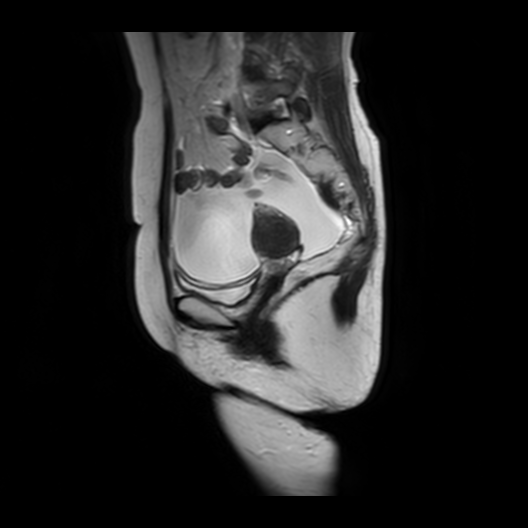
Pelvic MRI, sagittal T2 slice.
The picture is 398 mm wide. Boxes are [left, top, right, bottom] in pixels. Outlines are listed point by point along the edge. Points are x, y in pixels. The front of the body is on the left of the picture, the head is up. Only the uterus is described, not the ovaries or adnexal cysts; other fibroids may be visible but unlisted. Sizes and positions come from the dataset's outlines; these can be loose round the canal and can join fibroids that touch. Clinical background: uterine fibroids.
Level: through the lateral part of the uterus, away from the endometrium. A 2.9 x 2.5 cm intramural fibroid is seen at (273, 237). It is hypointense to the myometrium on T2.